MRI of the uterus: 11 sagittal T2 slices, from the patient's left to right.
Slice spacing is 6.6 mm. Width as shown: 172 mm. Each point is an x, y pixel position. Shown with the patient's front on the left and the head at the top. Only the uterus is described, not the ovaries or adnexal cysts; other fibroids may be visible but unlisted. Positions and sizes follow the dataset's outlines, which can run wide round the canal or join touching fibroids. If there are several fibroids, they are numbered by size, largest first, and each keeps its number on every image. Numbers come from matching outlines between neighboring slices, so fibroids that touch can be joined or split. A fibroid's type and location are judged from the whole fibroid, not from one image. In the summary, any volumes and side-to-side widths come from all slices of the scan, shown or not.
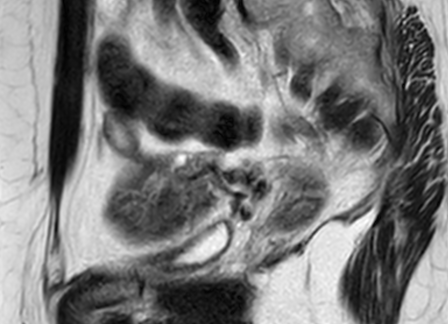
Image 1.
This image runs through the left lateral part of the uterus.
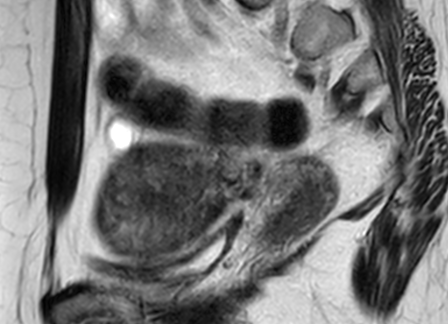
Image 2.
The slice passes through the left lateral part of the uterus, away from the endometrium.
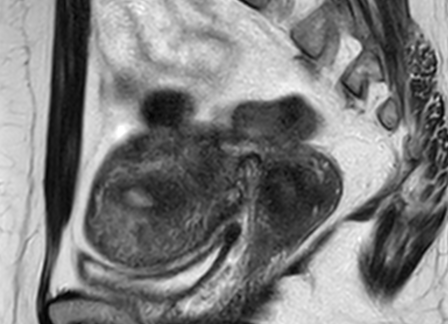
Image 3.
Level: through the endometrial canal.
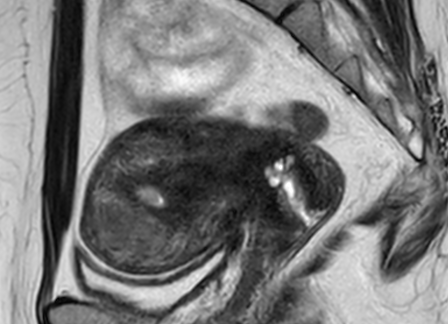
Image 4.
Level: along the endocervical canal and up the endometrial canal. Size of the uterus in this plane: 103 x 62 mm, leiomyomas included. Two leiomyomas are recorded on this image. Leiomyoma 1 at (126, 228): 34 x 21 mm, at the anterior fundus. Leiomyoma 2 at (149, 150): 27 x 18 mm, intramural, in the posterior body just below the fundus, heterogeneous T2 signal. At least three nabothian cysts are seen, the largest 14 mm.
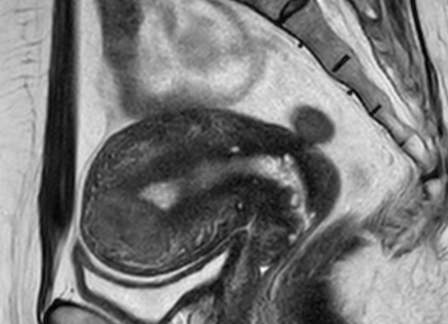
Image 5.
Level: through the endometrial and endocervical canals. At least one leiomyoma is seen. Leiomyoma 1 at (124, 224): 36 x 25 mm, in the anterior fundus. At least four nabothian cysts are seen, the largest 4 mm.
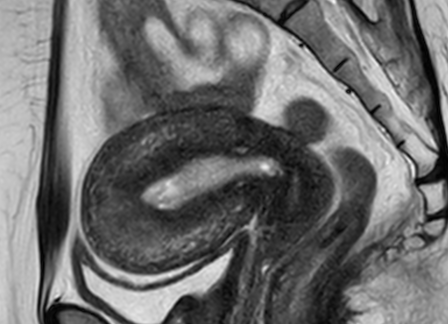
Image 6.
This image runs through the endometrial and endocervical canals. One leiomyoma is recorded on this image. Leiomyoma 1 at (120, 221): 33 x 20 mm, at the anterior fundus.
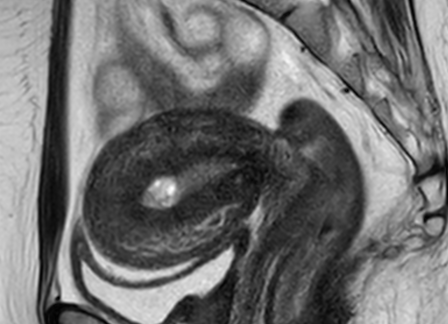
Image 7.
The slice passes through the endometrial canal.
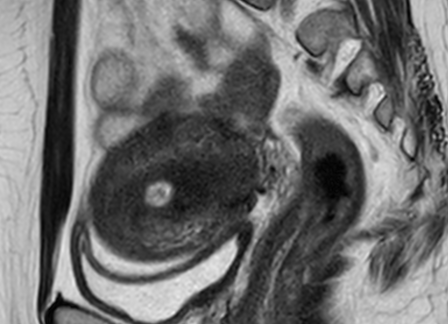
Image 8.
The slice passes through the body of the uterus and its endometrium.
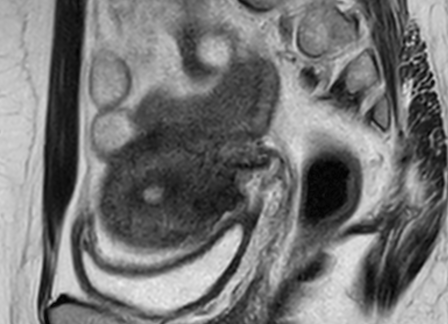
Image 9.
The slice passes through the endometrial canal.
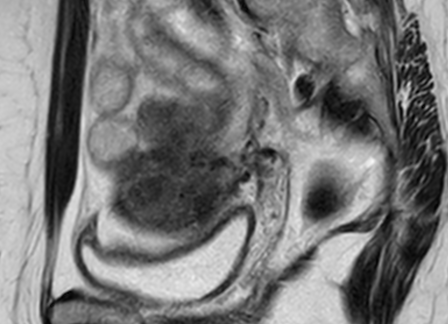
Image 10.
Level: through the right lateral part of the uterus.
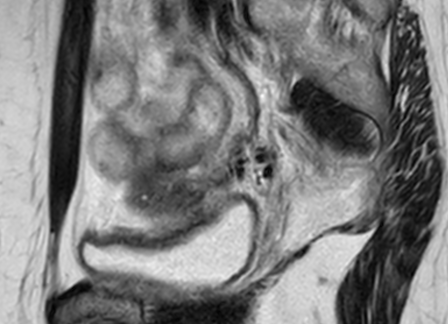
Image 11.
The plane lies through the right lateral part of the uterus.
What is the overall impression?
The uterus is anteverted. Uterine size with any fibroids: about 101 x 64 x 73 mm, 200 mL. There are at least two leiomyomas. Leiomyoma 1, the largest (image 5): 36 x 25 mm, at the anterior fundus. Leiomyoma 2 (image 4): 27 x 18 mm, intramural, in the posterior body just below the fundus, heterogeneous T2 signal. The leiomyomas together take up about 13 mL. Nabothian cysts are present, up to 14 mm.